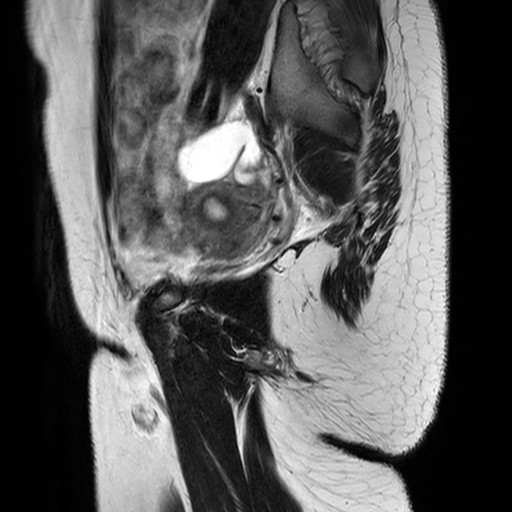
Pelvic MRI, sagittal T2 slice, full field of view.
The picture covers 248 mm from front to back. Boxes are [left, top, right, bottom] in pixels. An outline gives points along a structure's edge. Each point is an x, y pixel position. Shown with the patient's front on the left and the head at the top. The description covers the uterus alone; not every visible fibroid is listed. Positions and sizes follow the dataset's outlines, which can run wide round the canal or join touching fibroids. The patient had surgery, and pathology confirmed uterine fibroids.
This image runs through the body of the uterus and its endometrium.
[{"name": "uterus", "at": "outline 210,183 235,184 265,207 262,233 235,256 207,253 192,240 184,227 182,209 185,200 192,191"}, {"name": "endometrium", "at": "outline 209,198 215,198 225,206 226,214 223,220 213,221 204,214 204,203"}]